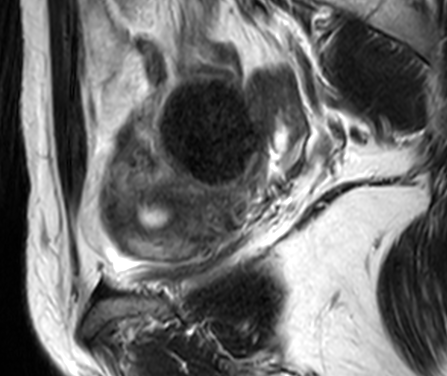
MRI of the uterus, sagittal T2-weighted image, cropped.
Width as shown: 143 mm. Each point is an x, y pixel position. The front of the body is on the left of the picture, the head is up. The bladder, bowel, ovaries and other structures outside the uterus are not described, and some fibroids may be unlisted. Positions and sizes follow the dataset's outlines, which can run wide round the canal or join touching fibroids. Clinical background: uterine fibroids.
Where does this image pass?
The plane lies through the body of the uterus and its endometrium.
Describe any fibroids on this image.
There is a 34 x 30 mm intramural/subserosal fibroid low in the posterior body, near the isthmus. It bulges the serosal contour. It lies 12 mm from the endometrium. It is T2 hypointense to the myometrium.
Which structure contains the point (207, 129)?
Fibroid.
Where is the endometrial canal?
(150, 216).